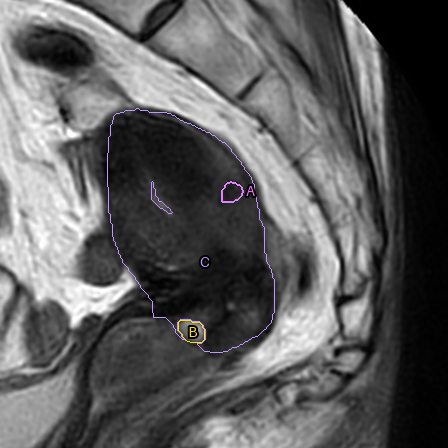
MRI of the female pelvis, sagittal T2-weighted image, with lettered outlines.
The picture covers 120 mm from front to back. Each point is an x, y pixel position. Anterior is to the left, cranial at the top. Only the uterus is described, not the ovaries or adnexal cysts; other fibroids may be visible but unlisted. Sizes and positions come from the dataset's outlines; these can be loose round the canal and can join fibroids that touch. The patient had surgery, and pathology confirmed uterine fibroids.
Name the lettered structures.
A: fibroid
B: nabothian cyst
C: myometrium
The slice passes through the edge of the endometrial canal. A 6 x 5 mm fibroid is seen at (232, 192). It is larger on neighboring slices. An 8 mm nabothian cyst is seen.